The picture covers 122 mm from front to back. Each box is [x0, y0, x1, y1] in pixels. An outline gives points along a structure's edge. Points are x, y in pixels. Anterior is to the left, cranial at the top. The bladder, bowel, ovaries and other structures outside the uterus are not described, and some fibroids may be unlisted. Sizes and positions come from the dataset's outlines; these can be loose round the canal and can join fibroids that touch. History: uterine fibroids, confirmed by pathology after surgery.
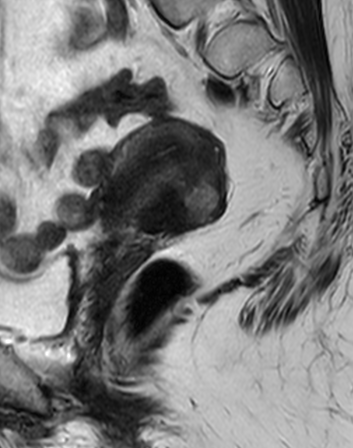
MRI of the female pelvis, T2-weighted sagittal image, cropped.
Level: through the edge of the endometrial canal. A fibroid low in the posterior body, near the isthmus measures 30 x 18 mm. It has heterogeneous T2 signal.
The uterus with any fibroids is seen at outline 165,118 207,129 224,146 224,210 161,239 122,281 109,313 97,315 88,291 111,235 101,206 111,153 127,134.
The endometrium occupies outline 172,146 175,146 175,147 160,155 151,158 160,151 164,151.
Fibroid: outline 200,182 209,183 217,195 216,204 204,221 199,223 190,214 186,230 179,234 146,234 143,231 137,218 144,202 158,197 164,186 179,192 185,200.